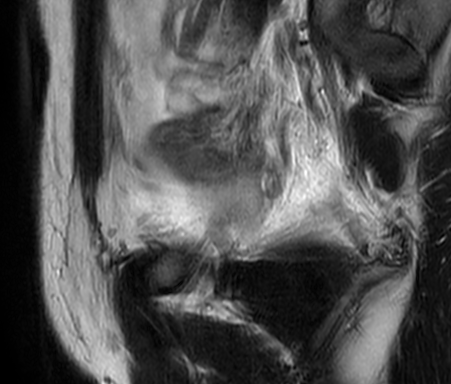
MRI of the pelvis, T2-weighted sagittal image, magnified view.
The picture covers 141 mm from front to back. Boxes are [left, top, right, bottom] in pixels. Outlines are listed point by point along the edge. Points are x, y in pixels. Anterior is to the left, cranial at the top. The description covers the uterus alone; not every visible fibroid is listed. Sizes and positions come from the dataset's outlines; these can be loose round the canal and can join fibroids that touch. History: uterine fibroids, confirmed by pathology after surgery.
This image runs through the lateral part of the uterus.
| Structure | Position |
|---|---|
| whole uterus | outline 235,99 261,106 266,140 264,163 258,170 224,185 195,188 177,181 168,166 150,151 149,139 154,128 184,117 203,104 |